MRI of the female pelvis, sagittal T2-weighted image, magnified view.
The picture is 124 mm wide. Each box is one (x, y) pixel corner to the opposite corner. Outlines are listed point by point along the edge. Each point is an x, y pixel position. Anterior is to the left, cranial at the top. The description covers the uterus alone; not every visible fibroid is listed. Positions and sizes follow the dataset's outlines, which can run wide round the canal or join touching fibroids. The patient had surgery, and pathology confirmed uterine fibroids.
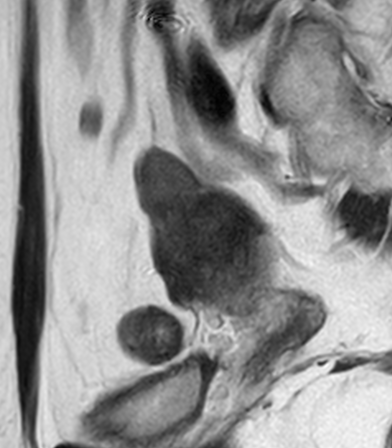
The plane lies through the lateral part of the uterus.
Structures:
- Whole uterus: box (150, 193) to (274, 312)